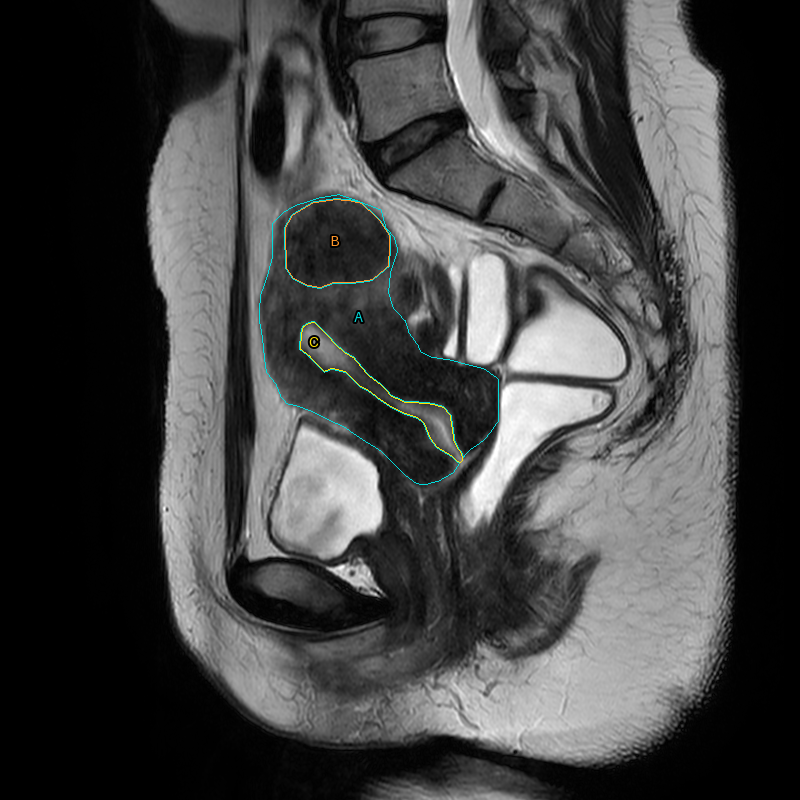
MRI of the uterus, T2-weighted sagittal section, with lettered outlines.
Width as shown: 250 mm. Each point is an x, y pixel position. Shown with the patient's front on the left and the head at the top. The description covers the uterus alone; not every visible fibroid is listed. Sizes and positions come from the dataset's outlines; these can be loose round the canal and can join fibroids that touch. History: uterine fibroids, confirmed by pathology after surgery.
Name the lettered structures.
A: myometrium and cervical stroma
B: myoma
C: endometrial and endocervical canal
The plane lies through the endometrial and endocervical canals. The uterus lies anteverted. A 3.5 x 3.0 cm intramural/subserosal myoma is seen at the posterior fundus.